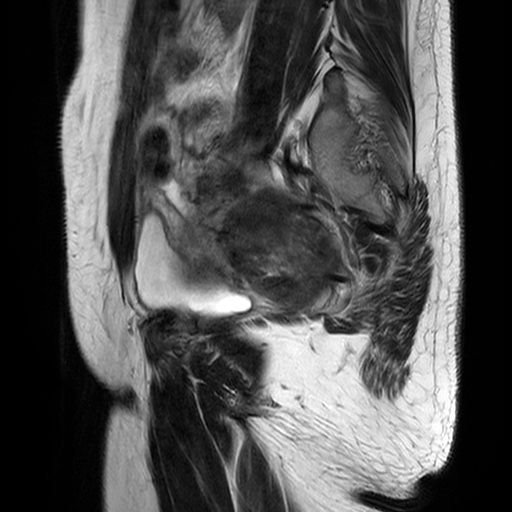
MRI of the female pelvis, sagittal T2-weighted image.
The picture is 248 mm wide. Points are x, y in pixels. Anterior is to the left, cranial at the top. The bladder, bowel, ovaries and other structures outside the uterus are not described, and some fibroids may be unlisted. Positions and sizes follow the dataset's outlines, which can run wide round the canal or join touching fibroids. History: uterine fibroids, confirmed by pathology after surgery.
The plane lies through the lateral part of the uterus, away from the endometrium. At least three fibroids are seen. Fibroid 1: 62 x 48 mm, intramural/subserosal. Fibroid 2: 13 x 9 mm. Fibroid 3: 12 x 9 mm, intramural. All are T2 hypointense to the myometrium. Fibroid 1 lies mostly within the myometrium and has a subserosal part.
[{"name": "myometrium", "at": "(198, 261)"}, {"name": "fibroid 1", "at": "(287, 256)"}, {"name": "fibroid 2", "at": "(233, 180)"}, {"name": "fibroid 3", "at": "(203, 185)"}]